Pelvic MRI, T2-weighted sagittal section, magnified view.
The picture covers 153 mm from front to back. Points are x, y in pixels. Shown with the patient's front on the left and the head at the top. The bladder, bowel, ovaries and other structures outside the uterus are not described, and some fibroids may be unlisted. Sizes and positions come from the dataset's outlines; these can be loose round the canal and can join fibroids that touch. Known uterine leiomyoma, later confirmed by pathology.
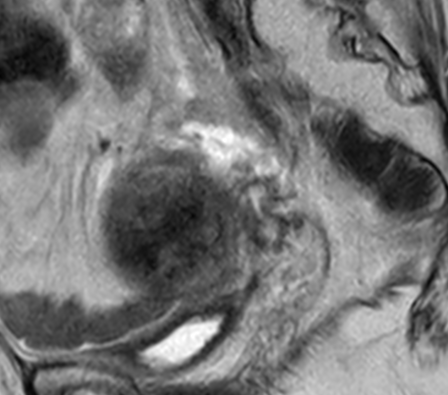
The plane lies through the lateral part of the uterus, away from the endometrium. There is a 36 x 24 mm leiomyoma. This slice cuts it off-center. It is hypointense to the myometrium on T2.